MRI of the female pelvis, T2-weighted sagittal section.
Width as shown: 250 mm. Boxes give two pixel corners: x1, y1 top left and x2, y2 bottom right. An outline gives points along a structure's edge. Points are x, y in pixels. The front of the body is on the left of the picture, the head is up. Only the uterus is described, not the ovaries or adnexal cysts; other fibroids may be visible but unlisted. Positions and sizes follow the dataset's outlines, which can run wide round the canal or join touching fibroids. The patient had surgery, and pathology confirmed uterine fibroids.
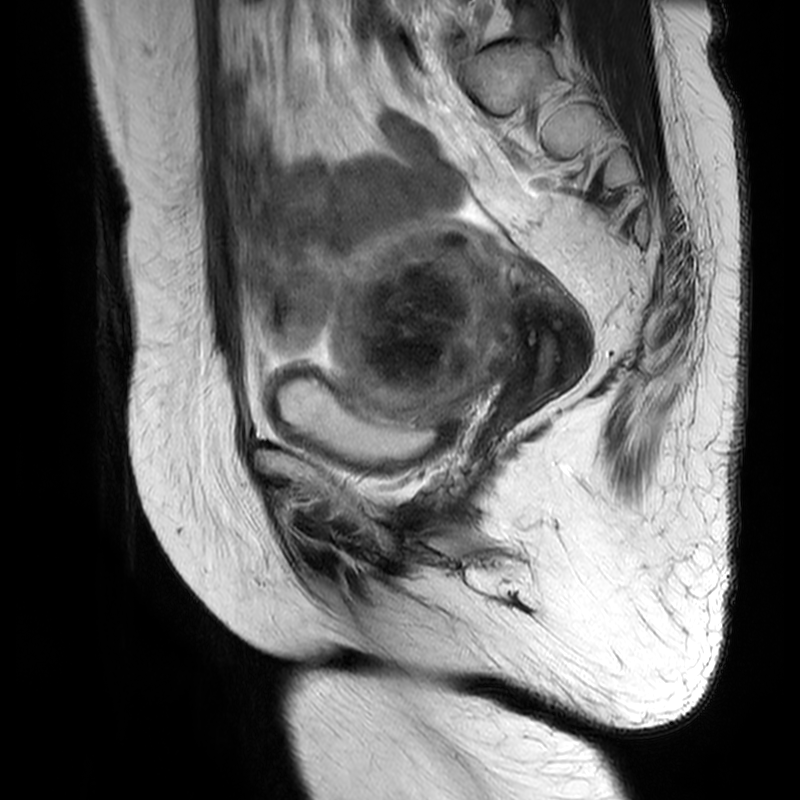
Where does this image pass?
Level: through the uterine canal.
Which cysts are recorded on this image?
There are nabothian cysts, up to 5 mm.
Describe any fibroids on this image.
This slice shows at least two myomas. Myoma 1 at (413, 326): 41 x 39 mm, T2 hypointense to the myometrium. Myoma 2 at (453, 238): 10 x 6 mm. Myoma 1 is larger on neighboring slices.
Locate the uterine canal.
Box x1=532 y1=328 x2=556 y2=397.